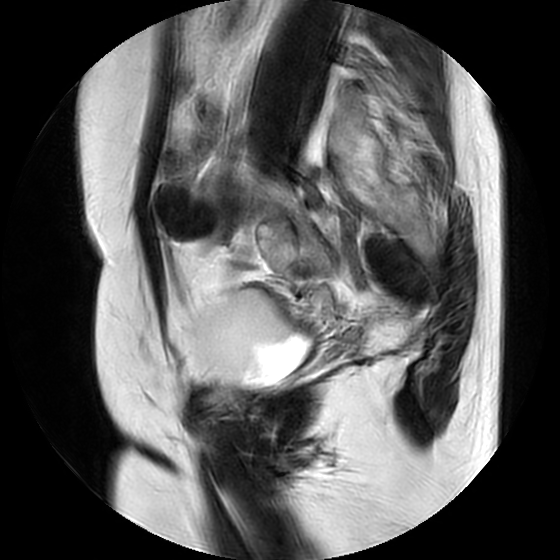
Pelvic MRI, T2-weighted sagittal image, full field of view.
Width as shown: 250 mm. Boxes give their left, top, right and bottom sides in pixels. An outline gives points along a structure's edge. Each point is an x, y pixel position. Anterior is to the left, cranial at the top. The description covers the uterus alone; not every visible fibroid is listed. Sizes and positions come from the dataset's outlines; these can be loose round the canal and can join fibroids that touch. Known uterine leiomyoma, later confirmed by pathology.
The slice passes through the lateral part of the uterus. An intramural/subserosal leiomyoma measures 32 x 23 mm. It lies mostly within the myometrium and has a subserosal part. On T2 it is hypointense relative to the myometrium.
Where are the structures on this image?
The uterus occupies box left=153, top=173, right=247, bottom=248.
The leiomyoma lies at box left=153, top=184, right=218, bottom=241.